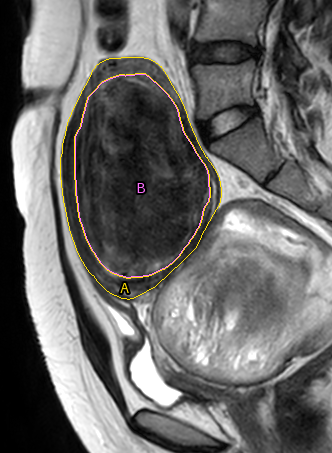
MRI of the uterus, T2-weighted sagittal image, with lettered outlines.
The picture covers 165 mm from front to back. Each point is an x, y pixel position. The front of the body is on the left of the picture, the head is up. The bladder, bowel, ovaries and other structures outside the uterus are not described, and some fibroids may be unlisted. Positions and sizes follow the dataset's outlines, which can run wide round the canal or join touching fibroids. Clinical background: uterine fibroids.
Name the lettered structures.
A: myometrium
B: fibroid
The plane lies through the lateral part of the uterus, away from the endometrium. There is a 10.2 x 7.0 cm fibroid. It has heterogeneous T2 signal.